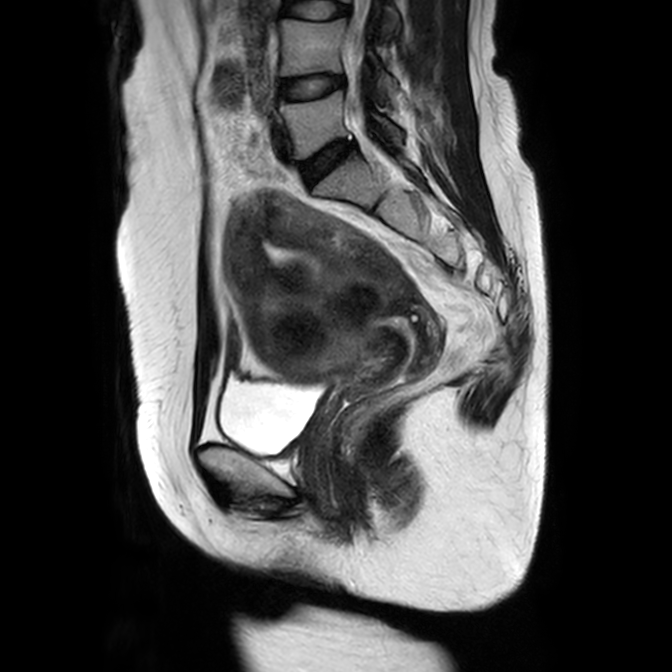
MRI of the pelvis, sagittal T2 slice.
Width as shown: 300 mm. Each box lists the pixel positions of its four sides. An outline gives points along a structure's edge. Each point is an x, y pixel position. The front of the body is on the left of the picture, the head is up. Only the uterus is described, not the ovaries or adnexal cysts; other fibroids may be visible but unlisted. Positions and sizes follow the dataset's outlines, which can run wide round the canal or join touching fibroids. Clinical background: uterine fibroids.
Level: through the endometrial and endocervical canals. The uterus is anteverted. This slice shows at least three leiomyomas. Leiomyoma 1 at (301, 335): 2.9 x 2.3 cm, intramural, in the anterior body. Leiomyoma 2 at (352, 311): 2.7 x 2.4 cm. Leiomyoma 3 at (291, 277): 1.9 x 1.6 cm, in the anterior body. All are T2 hypointense to the myometrium. A 3 mm nabothian cyst is seen.